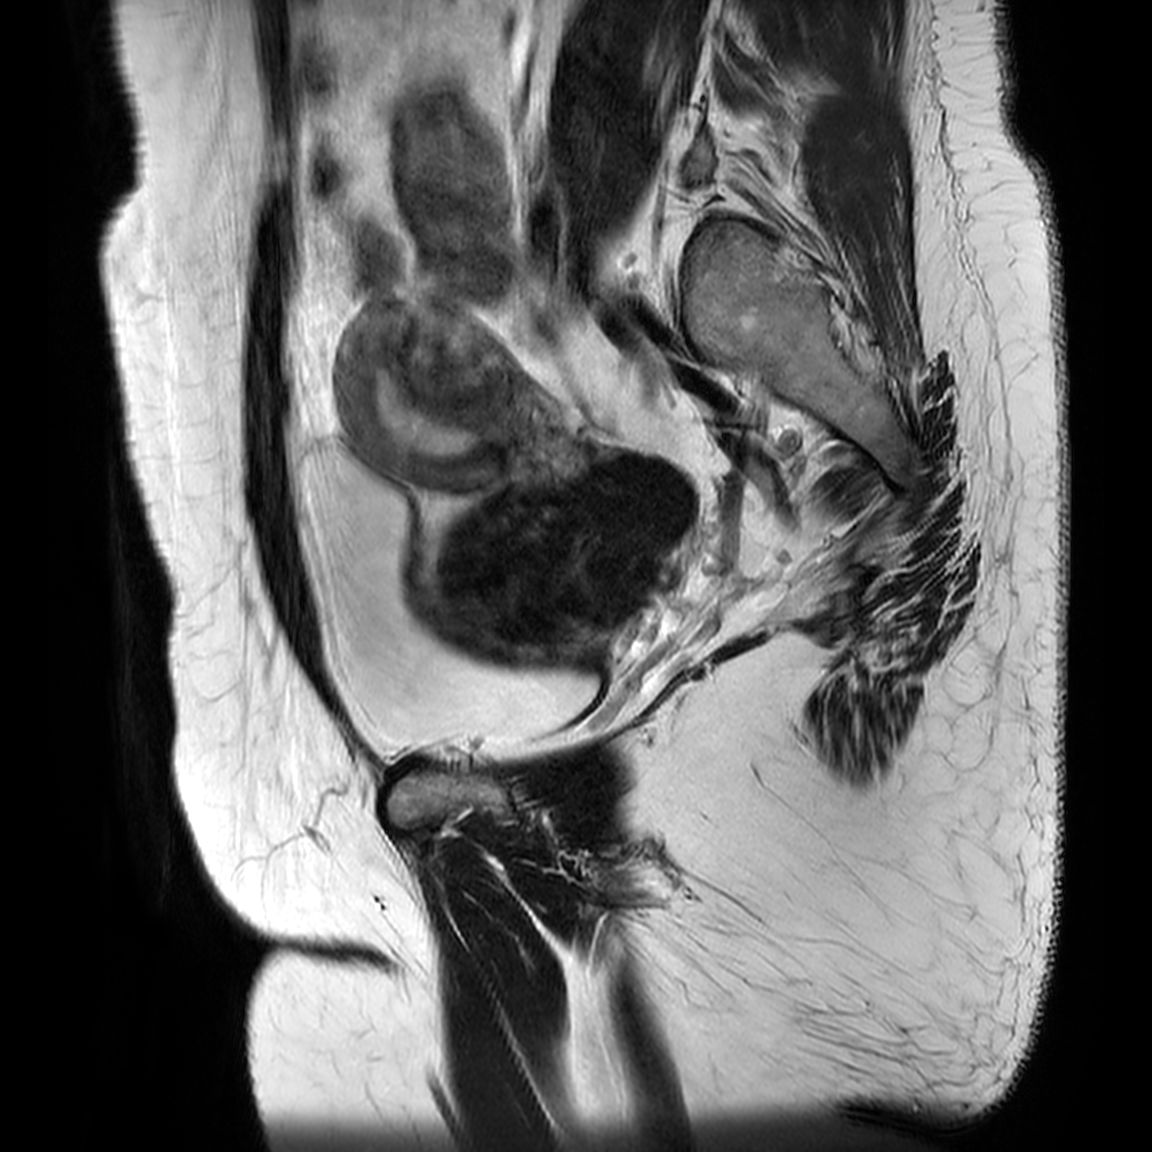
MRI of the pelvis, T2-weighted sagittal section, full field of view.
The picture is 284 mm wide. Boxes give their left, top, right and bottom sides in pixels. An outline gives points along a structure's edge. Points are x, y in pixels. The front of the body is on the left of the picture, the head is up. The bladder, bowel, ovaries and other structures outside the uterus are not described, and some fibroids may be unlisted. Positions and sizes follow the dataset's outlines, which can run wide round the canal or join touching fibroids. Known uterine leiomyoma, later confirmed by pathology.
Level: through the endometrial canal. This slice shows at least two myomas. Myoma 1 at (569, 564): 6.9 x 4.3 cm, in the anterior body and isthmus, T2 hypointense to the myometrium. Myoma 2 at (452, 365): 3.1 x 2.1 cm, in the posterior body just below the fundus, heterogeneous T2 signal. The endometrium is about 7 mm thick on this image.